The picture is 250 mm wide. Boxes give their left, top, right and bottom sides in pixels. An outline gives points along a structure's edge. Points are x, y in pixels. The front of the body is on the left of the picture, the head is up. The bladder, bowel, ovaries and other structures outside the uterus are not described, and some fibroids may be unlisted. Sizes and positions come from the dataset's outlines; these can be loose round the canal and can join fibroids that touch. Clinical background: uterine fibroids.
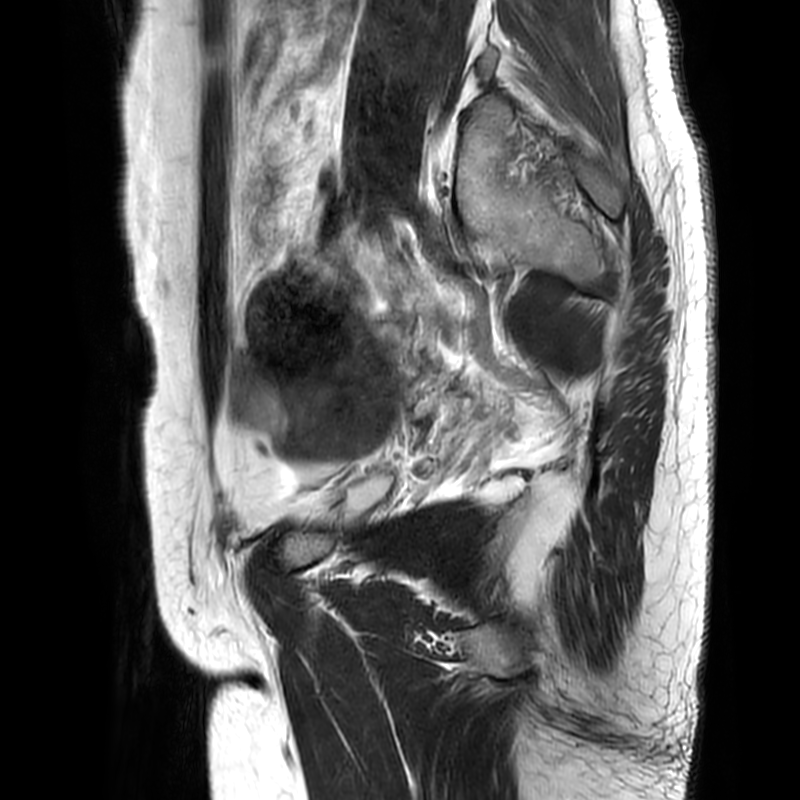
MRI of the uterus, T2-weighted sagittal image, whole slice.
The slice passes through fibroid tissue at the edge of the uterus. There is a 6.6 x 3.8 cm fibroid. It is hypointense to the myometrium on T2.
The fibroid occupies outline (292, 264) (315, 269) (346, 298) (389, 368) (393, 426) (353, 461) (318, 461) (292, 444) (276, 391) (252, 354) (250, 292) (273, 268).